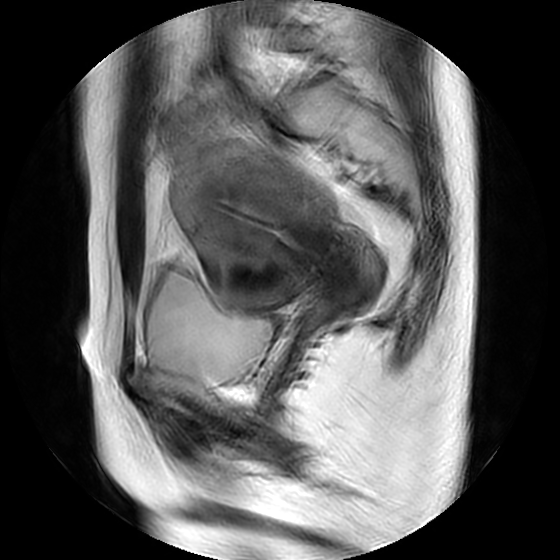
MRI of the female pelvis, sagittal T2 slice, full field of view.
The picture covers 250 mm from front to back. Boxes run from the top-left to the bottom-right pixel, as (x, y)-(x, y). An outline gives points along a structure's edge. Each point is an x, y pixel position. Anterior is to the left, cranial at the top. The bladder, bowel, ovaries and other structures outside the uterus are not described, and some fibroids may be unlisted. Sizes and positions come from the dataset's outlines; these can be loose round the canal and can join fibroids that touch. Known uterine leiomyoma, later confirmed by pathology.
Findings: This image runs through the body of the uterus and its endometrium. A 26 x 15 mm myoma is seen in the anterior body just above the isthmus at (242, 277). It is T2 hypointense to the myometrium. Endometrial thickness is about 3 mm here.
Impression: Uterine myoma, 26 x 15 mm in this plane.